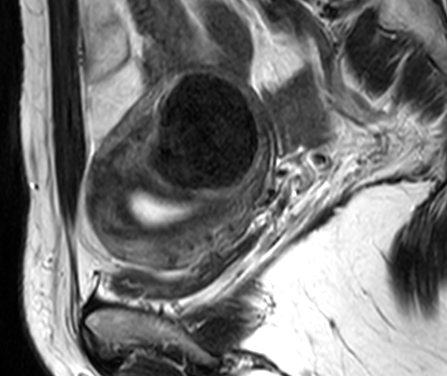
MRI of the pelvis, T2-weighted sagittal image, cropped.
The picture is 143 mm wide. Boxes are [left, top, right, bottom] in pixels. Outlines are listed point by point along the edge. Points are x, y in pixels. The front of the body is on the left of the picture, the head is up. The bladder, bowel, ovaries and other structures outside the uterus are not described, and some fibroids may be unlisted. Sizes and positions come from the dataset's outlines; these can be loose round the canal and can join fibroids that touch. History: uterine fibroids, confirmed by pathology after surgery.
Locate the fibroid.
Box [149, 74, 257, 189].
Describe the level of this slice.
This image runs through the endometrial canal.
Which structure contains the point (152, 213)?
Endometrial canal.
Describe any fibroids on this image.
A 39 x 37 mm fibroid is seen in the posterior body just above the isthmus. It is hypointense to the myometrium on T2.